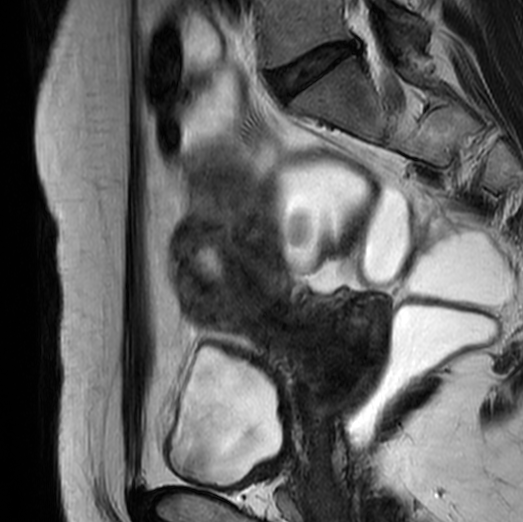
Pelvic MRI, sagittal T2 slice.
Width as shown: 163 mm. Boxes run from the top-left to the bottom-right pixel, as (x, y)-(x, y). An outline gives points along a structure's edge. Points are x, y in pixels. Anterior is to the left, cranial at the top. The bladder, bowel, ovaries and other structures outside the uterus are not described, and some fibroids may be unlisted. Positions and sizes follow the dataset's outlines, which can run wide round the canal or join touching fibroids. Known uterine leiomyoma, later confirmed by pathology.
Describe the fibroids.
A fibroid at the posterior fundus at (229, 183) measures 2.0 x 1.4 cm. This slice cuts it off-center. It is about isointense to the myometrium on T2.
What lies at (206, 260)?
Endometrial canal.
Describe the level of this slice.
Level: through the endometrial canal.
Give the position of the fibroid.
Box (191, 163)-(251, 208).